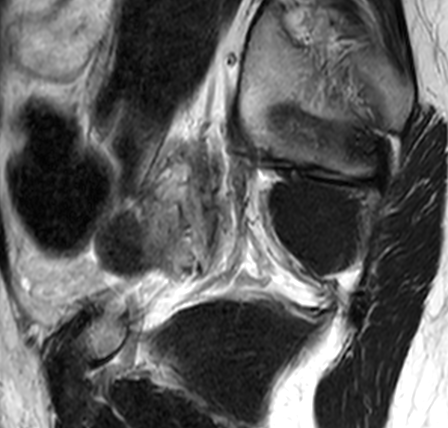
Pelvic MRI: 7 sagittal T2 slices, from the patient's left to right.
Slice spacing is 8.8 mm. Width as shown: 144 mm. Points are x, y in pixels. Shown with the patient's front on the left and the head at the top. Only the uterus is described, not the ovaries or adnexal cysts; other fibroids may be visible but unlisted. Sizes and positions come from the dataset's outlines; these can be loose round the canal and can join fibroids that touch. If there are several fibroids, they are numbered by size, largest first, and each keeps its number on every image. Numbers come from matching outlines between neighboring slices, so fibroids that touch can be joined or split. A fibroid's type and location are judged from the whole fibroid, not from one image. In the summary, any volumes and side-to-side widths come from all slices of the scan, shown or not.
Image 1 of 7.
Level: through the left lateral part of the uterus, away from the endometrium. At least one leiomyoma is seen. Leiomyoma 1 at (119, 249): 2.3 x 1.8 cm, subserosal, off the anterior fundus, T2 hypointense to the myometrium.
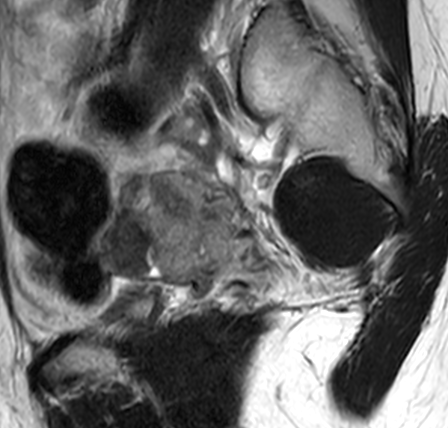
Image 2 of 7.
This image runs through the left lateral part of the uterus, away from the endometrium. One leiomyoma is recorded on this image. Leiomyoma 1 at (124, 245): 2.2 x 1.7 cm, subserosal, off the anterior fundus, T2 hypointense to the myometrium.
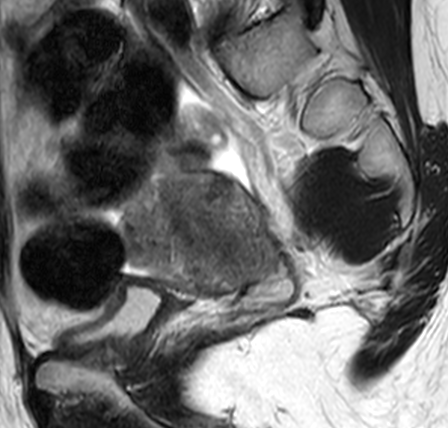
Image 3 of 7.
Level: through the left lateral part of the uterus, away from the endometrium. At least one leiomyoma is seen. Leiomyoma 2 at (193, 157): 1.2 x 1.1 cm, subserosal, off the fundus.
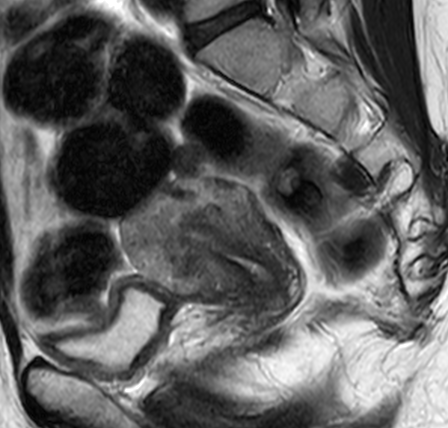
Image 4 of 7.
The plane lies through the myometrium, at the margin of the endometrial canal. At least one leiomyoma is seen. Leiomyoma 2 at (190, 162): 1.3 x 1.2 cm, subserosal, off the fundus, T2 hypointense to the myometrium. Leiomyoma 2 is mostly exophytic.
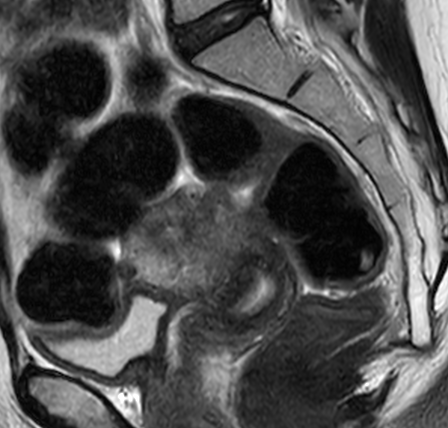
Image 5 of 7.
Level: through the endocervical canal and the edge of the endometrial canal. At least one leiomyoma is seen. Leiomyoma 3 at (125, 270): 7 x 6 mm, subserosal, off the anterior fundus.
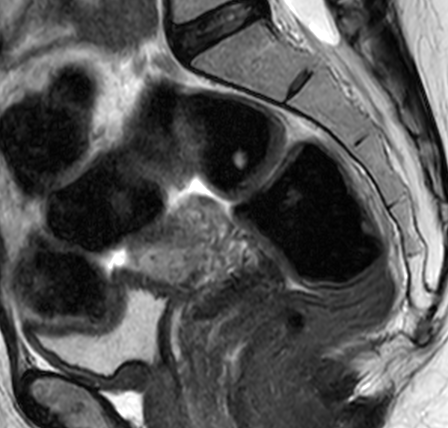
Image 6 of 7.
The slice passes through the right lateral part of the uterus, away from the endometrium.
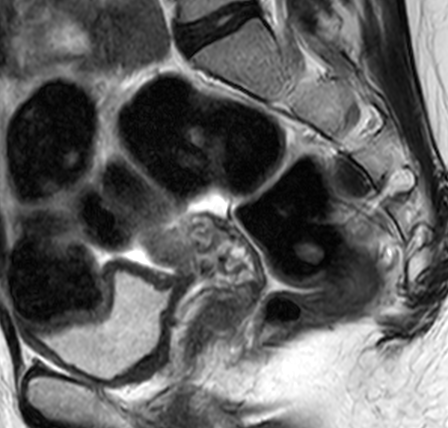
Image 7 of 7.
The plane lies through the right lateral part of the uterus, away from the endometrium.
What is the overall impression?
Anteverted uterus. There are at least four leiomyomas. Leiomyoma 1, the largest (image 1): 2.3 x 1.8 x 2.2 cm, subserosal, off the anterior fundus, T2 hypointense to the myometrium. Leiomyoma 2 (image 4): 1.3 x 1.2 cm, subserosal, off the fundus, T2 hypointense to the myometrium. Leiomyoma 3 (image 5): 7 x 6 mm, subserosal, off the anterior fundus. The leiomyomas together take up about 7 mL. Pathology after surgery confirmed uterine fibroids.